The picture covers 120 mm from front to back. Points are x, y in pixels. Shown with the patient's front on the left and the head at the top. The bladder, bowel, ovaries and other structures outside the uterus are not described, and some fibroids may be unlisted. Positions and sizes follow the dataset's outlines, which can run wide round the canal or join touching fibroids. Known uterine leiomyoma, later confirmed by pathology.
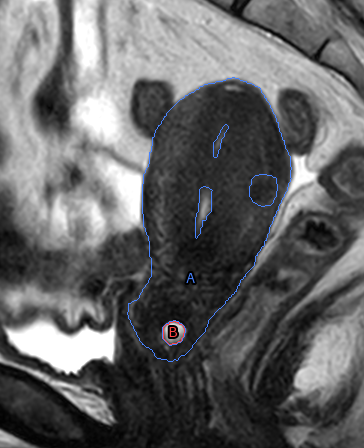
MRI of the uterus, T2-weighted sagittal image, with some structures outlined and lettered.
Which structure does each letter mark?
A: myometrium
B: nabothian cyst
This image runs through the body of the uterus and its endometrium. An intramural leiomyoma in the posterior body just below the fundus at (262, 190) measures 11 x 10 mm. It is about isointense to the myometrium on T2. There is a nabothian cyst of 8 mm.